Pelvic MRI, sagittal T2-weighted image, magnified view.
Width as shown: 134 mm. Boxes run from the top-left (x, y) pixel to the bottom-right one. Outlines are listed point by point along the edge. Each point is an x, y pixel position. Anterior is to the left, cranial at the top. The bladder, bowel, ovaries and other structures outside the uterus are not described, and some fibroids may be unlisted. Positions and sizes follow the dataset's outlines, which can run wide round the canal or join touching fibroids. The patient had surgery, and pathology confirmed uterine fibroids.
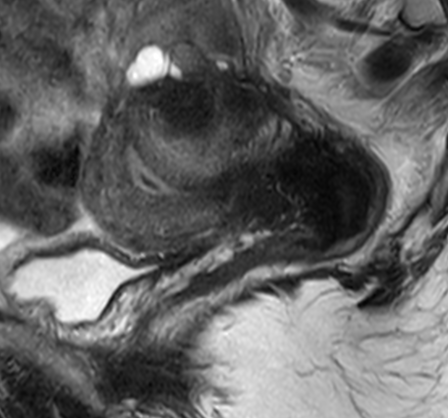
Level: through the endometrial and endocervical canals. The uterus is anteverted. Two myomas are recorded on this image. Myoma 1 at (190, 109): 17 x 16 mm, intramural, in the posterior body. Myoma 2 at (245, 104): 14 x 10 mm, intramural, in the posterior body just above the isthmus. Both are hypointense to the myometrium on T2. Myoma 1 is larger on neighboring slices. The endometrium is about 4 mm thick on this image.